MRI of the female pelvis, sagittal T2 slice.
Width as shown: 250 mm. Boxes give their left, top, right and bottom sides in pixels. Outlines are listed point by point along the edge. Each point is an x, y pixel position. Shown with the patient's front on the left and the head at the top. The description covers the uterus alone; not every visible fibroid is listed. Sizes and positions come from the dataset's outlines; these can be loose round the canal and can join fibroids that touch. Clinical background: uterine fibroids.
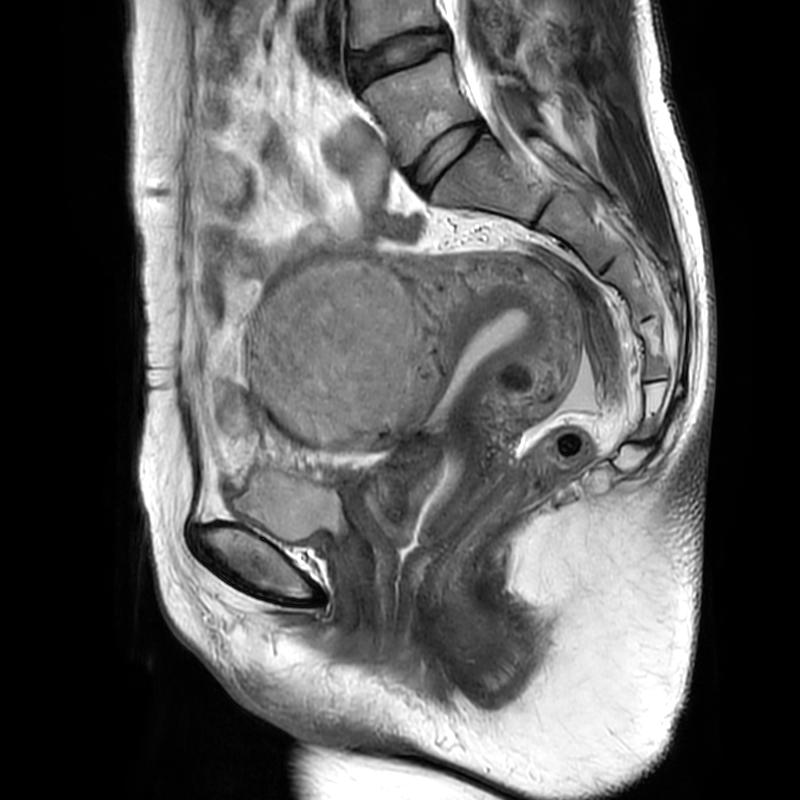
Level: along the endocervical canal and up the endometrial canal. Three myomas are recorded on this image. Myoma 1: 58 x 56 mm, intramural/subserosal, in the anterior body. Myoma 2: 12 x 11 mm, intramural, in the posterior uterine body, T2 hypointense to the myometrium. Myoma 3: 10 x 6 mm, intramural, in the posterior body. The endometrium is about 8 mm thick on this image.
Uterus with any fibroids: box left=245, top=250, right=580, bottom=546.
The endometrium lies at outline (510, 309) (520, 309) (530, 318) (525, 331) (516, 339) (497, 347) (473, 365) (451, 401) (445, 426) (436, 432) (425, 423) (445, 395) (455, 368) (471, 342) (470, 339) (501, 313).
Endocervical canal: outline (445, 450) (461, 463) (458, 484) (430, 520) (423, 538) (419, 542) (406, 542) (403, 531) (411, 489) (440, 464).
Myoma 1 lies at box left=246, top=263, right=418, bottom=441.
Myoma 2 lies at box left=498, top=362, right=534, bottom=394.
Myoma 3 lies at box left=537, top=371, right=555, bottom=400.